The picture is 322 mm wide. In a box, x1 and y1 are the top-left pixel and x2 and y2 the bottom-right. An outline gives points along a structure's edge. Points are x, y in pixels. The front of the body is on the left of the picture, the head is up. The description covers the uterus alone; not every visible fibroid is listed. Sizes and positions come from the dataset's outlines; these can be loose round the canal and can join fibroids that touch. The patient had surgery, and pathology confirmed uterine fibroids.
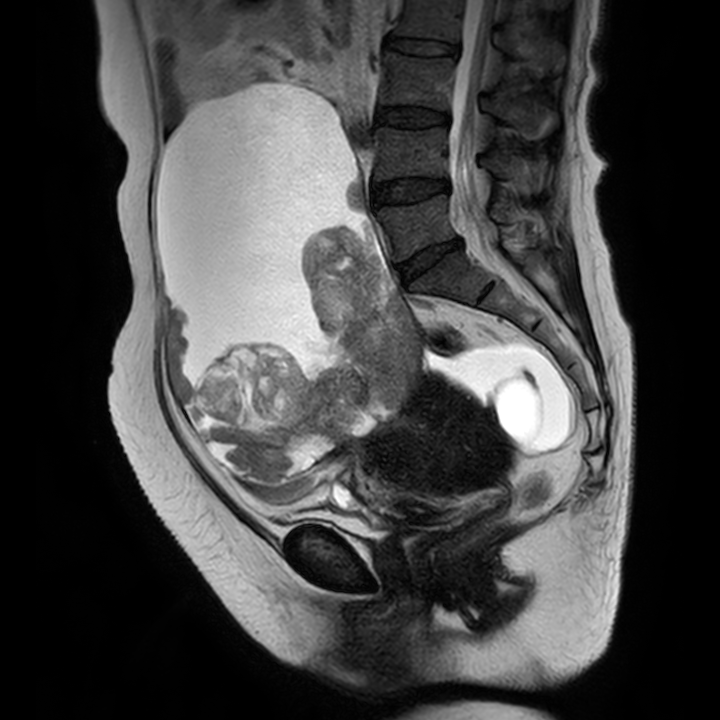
MRI of the female pelvis, sagittal T2 slice, whole slice.
The slice passes through the isthmus, with most of the endometrium out of plane. A 7.4 x 5.8 cm subserosal leiomyoma is seen. It is T2 hypointense to the myometrium.